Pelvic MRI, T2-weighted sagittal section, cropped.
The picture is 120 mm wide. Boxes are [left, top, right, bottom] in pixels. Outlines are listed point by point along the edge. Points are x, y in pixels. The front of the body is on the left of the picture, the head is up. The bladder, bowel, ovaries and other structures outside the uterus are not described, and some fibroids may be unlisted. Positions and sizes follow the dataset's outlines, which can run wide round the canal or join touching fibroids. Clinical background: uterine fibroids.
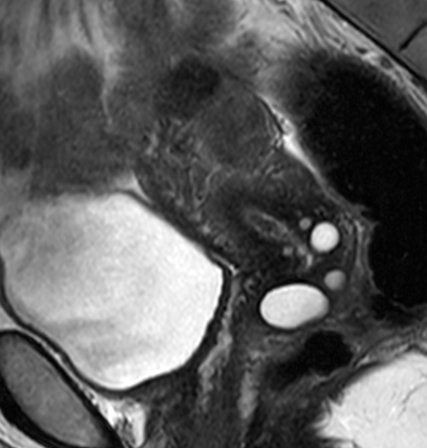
The slice passes through the cervix and its canal but beside the endometrium. There is a 1.9 x 1.4 cm intramural/subserosal myoma at (193, 83). It lies mostly within the myometrium and has a subserosal part. It is hypointense to the myometrium on T2. There are nabothian cysts, up to 2.0 cm.